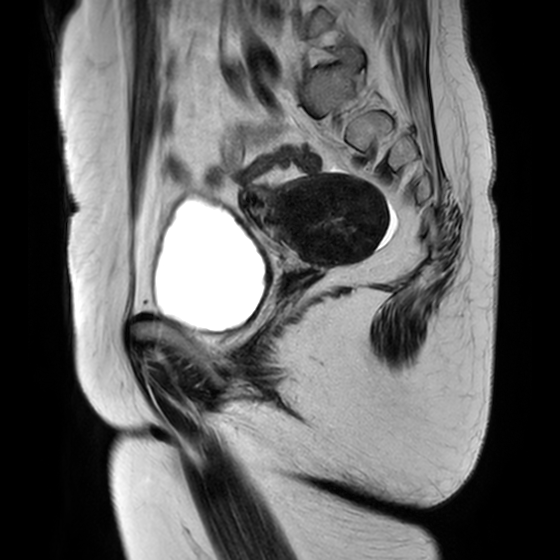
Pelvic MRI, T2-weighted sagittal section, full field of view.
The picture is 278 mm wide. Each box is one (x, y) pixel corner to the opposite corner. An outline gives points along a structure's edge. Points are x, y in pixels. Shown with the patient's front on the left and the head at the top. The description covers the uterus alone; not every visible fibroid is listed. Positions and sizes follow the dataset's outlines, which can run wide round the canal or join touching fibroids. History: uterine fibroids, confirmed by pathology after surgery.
Level: through the lateral part of the uterus, away from the endometrium. At least two myomas are seen. Myoma 1: 59 x 48 mm. Myoma 2: 12 x 9 mm. Both are T2 hypointense to the myometrium.
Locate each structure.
Whole uterus: box (239, 173) to (388, 267).
Myoma 1 occupies box (274, 173) to (388, 267).
Myoma 2 is seen at box (242, 191) to (264, 208).